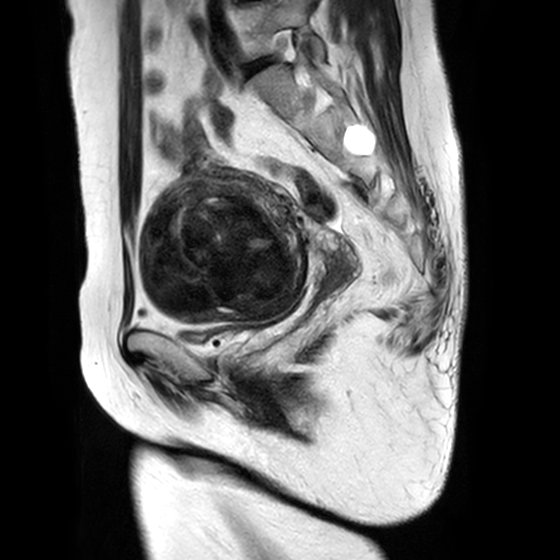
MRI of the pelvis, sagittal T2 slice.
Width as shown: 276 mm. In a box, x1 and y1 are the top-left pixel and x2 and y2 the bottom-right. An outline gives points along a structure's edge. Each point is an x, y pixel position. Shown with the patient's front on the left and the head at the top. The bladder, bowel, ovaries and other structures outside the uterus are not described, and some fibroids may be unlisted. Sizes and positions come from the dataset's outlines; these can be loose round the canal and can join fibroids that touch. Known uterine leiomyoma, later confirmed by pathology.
The plane lies through the lateral part of the uterus, away from the endometrium. An intramural/subserosal fibroid measures 77 x 69 mm. It is T2 hypointense to the myometrium.
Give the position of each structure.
Whole uterus: box x1=139 y1=168 x2=305 y2=321.
The fibroid is seen at box x1=139 y1=196 x2=287 y2=313.